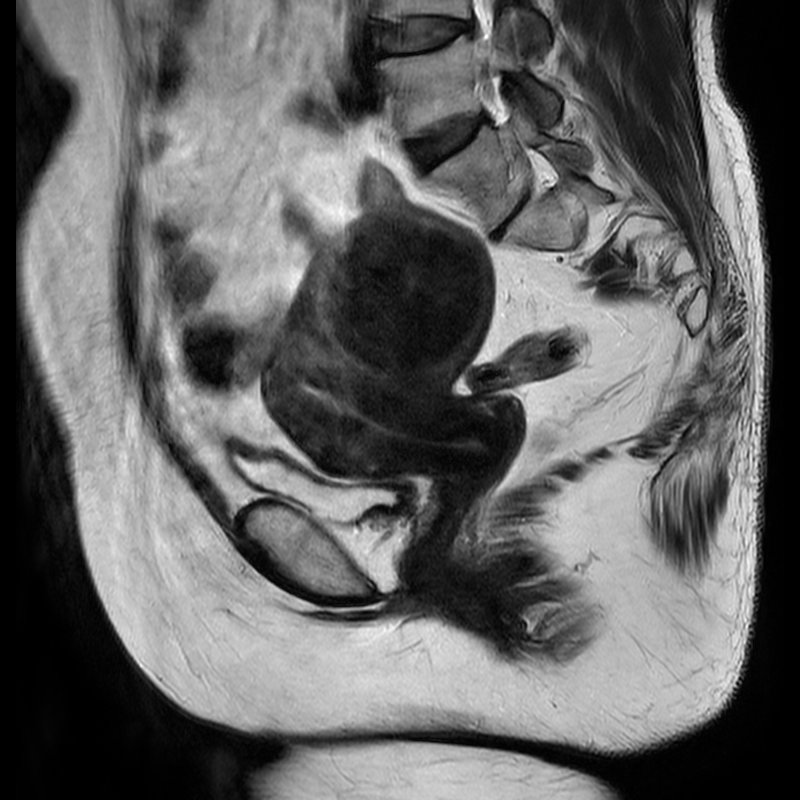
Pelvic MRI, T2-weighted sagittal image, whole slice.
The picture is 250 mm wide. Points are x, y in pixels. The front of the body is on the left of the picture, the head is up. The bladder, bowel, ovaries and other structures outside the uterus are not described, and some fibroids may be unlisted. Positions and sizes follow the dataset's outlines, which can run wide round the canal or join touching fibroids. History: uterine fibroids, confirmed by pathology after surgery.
The slice passes along the endocervical canal and up the endometrial canal. The uterus is anteverted. Size of the uterus in this plane: 9.2 x 8.4 cm, fibroids included. Two fibroids are recorded on this image. Fibroid 1: 5.2 x 5.0 cm, intramural/subserosal, in the posterior uterine body, heterogeneous T2 signal. Fibroid 2: 1.3 x 0.6 cm, low in the anterior body, near the isthmus, T2 isointense to the myometrium. The endometrium is about 4 mm thick on this image.
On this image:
- Myometrium: (305, 350)
- Endometrial canal: (335, 406)
- Fibroid 1: (400, 293)
- Fibroid 2: (339, 455)